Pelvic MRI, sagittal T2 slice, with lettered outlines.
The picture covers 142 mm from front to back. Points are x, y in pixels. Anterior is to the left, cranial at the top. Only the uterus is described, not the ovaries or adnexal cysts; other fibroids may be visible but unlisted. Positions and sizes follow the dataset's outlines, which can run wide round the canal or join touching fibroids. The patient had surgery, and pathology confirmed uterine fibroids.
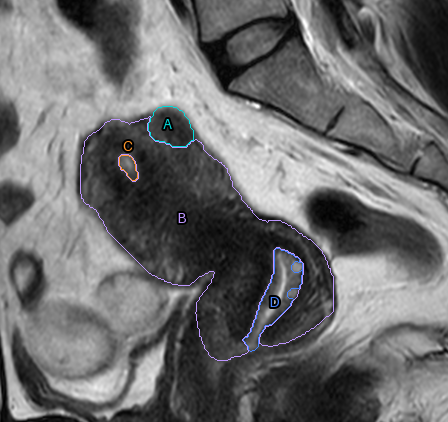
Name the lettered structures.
A: myoma
B: myometrium and cervical stroma
C: endometrium
D: endocervical canal
This image runs through the endocervical canal and the edge of the endometrial canal. A 1.6 x 1.3 cm myoma is seen high in the posterior body, near the fundus at (169, 124). It is about isointense to the myometrium on T2. There are nabothian cysts, up to 4 mm.